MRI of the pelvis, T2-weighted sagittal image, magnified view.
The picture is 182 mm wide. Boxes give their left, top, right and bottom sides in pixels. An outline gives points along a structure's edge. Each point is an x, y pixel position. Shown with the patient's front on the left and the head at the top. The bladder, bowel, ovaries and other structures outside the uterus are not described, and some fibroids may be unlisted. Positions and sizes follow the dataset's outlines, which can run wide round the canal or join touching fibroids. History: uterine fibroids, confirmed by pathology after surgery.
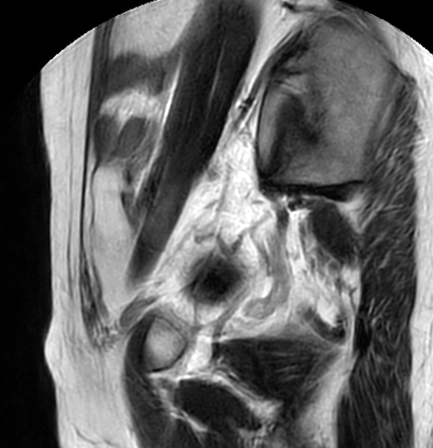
The plane lies through the lateral part of the uterus, away from the endometrium. A 1.7 x 1.3 cm myoma is seen. This slice cuts it off-center. It is T2 hypointense to the myometrium.
The uterus occupies outline (204, 246) (232, 250) (248, 264) (248, 284) (236, 299) (224, 305) (200, 302) (181, 287) (182, 258) (187, 251).
The myoma occupies outline (212, 268) (226, 268) (237, 272) (235, 285) (223, 294) (216, 298) (208, 294) (200, 285) (207, 270).